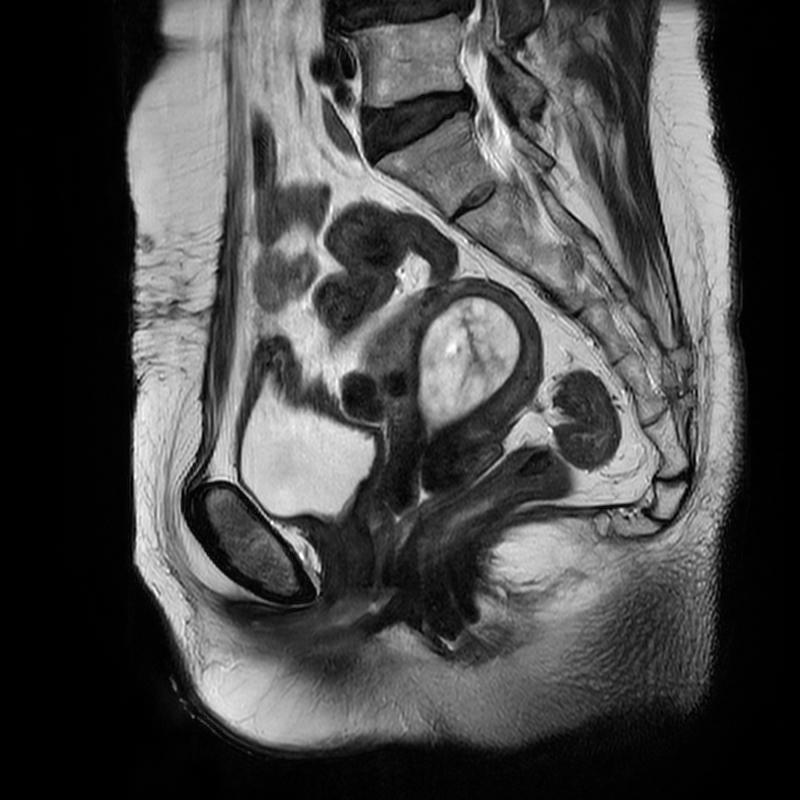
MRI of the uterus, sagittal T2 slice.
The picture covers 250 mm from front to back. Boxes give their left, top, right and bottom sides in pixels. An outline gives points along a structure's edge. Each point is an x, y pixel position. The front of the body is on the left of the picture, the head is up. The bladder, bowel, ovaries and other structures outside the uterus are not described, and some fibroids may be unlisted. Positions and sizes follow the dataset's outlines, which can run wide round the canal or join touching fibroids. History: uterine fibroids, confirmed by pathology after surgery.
The plane lies along the endocervical canal and up the endometrial canal. This slice shows at least two fibroids. Fibroid 1 at (358, 390): 1.9 x 1.3 cm, intramural/subserosal, in the anterior isthmus, T2 hypointense to the myometrium. Fibroid 2 at (395, 382): 9 x 8 mm, at the anterior isthmus. Fibroid 1 bulges the serosal contour.